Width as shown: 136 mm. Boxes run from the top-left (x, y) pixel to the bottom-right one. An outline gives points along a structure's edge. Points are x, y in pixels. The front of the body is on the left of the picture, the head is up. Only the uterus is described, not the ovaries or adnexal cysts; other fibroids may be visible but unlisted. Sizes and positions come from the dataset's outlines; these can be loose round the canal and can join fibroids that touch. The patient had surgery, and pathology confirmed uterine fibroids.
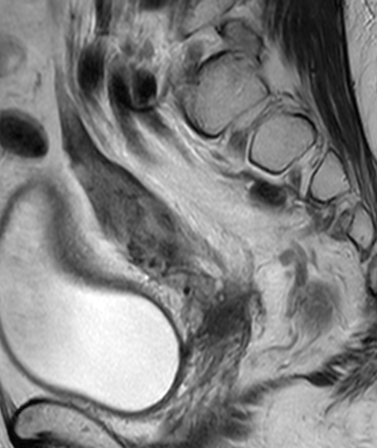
Pelvic MRI, sagittal T2-weighted image, close-up.
The plane lies through the lateral part of the uterus.
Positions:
- Whole uterus: box (75, 163) to (177, 271)